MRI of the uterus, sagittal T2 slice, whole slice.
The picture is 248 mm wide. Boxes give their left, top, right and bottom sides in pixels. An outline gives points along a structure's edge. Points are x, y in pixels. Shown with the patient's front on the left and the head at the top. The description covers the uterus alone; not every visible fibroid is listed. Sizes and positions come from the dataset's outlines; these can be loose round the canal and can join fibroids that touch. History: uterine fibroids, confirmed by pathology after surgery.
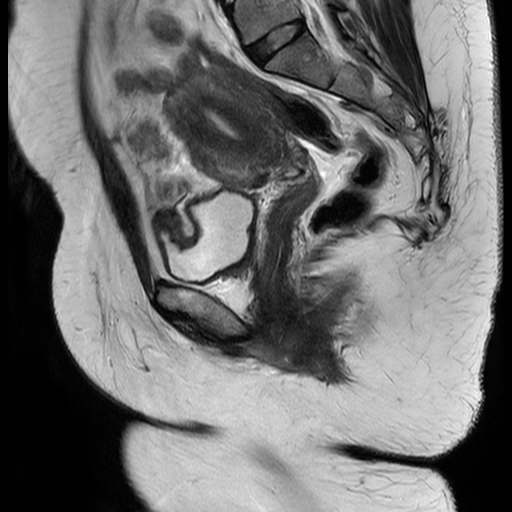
This image runs through the endometrial canal.
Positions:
- Whole uterus: box left=161, top=68, right=286, bottom=187
- Endometrium: outline (203, 110) (212, 111) (223, 120) (240, 138) (236, 138) (218, 128) (208, 118)